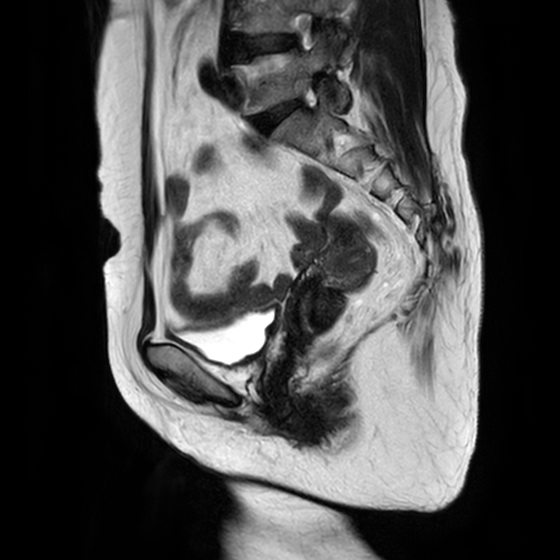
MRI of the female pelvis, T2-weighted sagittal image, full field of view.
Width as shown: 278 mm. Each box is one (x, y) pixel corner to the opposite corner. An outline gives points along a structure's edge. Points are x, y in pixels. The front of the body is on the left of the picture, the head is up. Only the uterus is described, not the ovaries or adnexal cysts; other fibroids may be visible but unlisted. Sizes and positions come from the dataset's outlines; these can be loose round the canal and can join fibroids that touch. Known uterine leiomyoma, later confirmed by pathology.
This image runs through the endocervical canal and the edge of the endometrial canal. A 1.3 x 0.9 cm myoma is seen in the anterior fundus.
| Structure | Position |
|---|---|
| whole uterus | outline 341,219 371,249 375,263 364,279 340,292 343,298 341,312 327,330 306,350 294,352 285,337 285,311 289,296 304,274 328,251 334,241 336,222 |
| endocervical canal | outline 310,289 308,292 308,326 313,332 309,331 303,323 301,317 301,308 305,294 |
| endometrial canal | box (346, 253) to (364, 261) |
| myoma | box (335, 221) to (354, 245) |